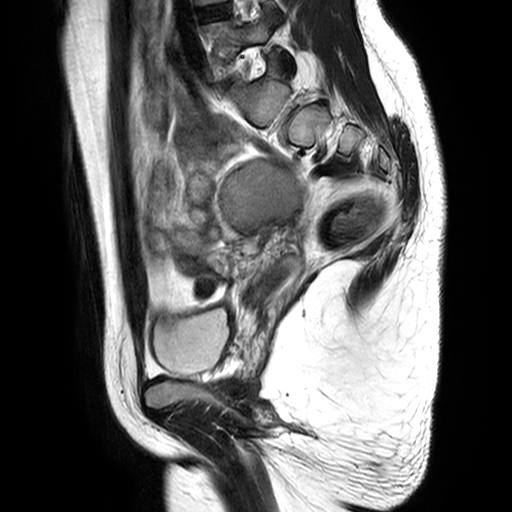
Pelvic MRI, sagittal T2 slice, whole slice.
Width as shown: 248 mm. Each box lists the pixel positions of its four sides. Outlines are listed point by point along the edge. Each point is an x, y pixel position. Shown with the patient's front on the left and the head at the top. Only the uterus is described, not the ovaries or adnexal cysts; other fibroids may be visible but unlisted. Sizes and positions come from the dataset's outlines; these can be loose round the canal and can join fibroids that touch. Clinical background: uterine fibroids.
The slice passes through the lateral part of the uterus, away from the endometrium. There is a 1.3 x 1.1 cm subserosal leiomyoma. It is hypointense to the myometrium on T2.
The uterus with any fibroids (part 1) lies at outline (178, 252) (196, 257) (221, 277) (221, 281) (215, 284) (215, 289) (206, 299) (197, 299) (195, 296) (197, 279) (194, 276) (187, 276) (175, 264) (175, 253).
The uterus with any fibroids (part 2) is seen at outline (290, 256) (293, 258) (293, 269) (286, 280) (269, 295) (256, 299) (252, 298) (252, 293) (259, 278) (277, 263).
Leiomyoma: outline (198, 277) (207, 277) (215, 282) (215, 289) (206, 299) (198, 300) (195, 296) (195, 285).